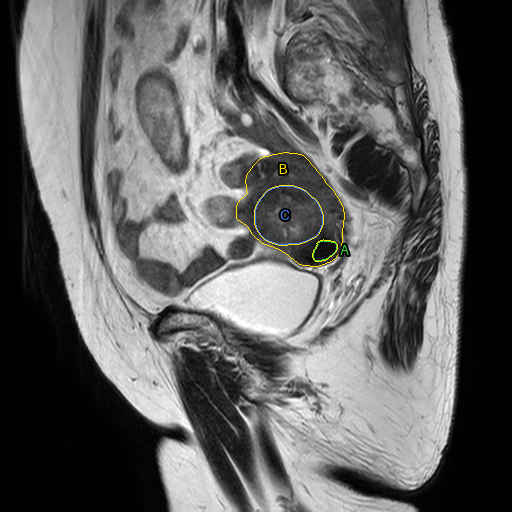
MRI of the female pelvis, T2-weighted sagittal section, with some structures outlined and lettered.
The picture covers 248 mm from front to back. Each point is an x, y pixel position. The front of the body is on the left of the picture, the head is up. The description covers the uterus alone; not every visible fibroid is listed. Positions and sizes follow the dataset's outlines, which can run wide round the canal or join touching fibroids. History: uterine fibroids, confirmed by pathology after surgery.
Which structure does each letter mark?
A: fibroid 2
B: myometrium
C: fibroid 1
The plane lies through the lateral part of the uterus, away from the endometrium. Two fibroids are recorded on this image. Fibroid 1 at (285, 215): 34 x 29 mm, T2 isointense to the myometrium. Fibroid 2 at (325, 249): 13 x 9 mm, T2 hypointense to the myometrium.